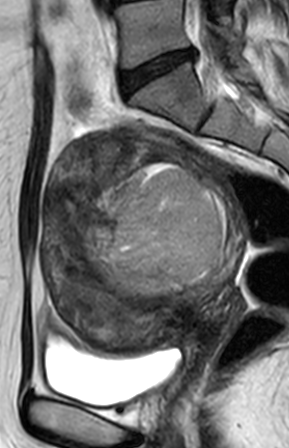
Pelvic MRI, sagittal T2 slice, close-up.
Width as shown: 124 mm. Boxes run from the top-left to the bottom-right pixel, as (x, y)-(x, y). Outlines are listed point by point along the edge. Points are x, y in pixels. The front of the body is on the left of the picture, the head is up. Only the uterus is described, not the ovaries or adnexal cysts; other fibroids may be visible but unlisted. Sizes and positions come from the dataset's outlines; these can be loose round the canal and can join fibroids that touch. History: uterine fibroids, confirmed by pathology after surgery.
This image runs through the myometrium, at the margin of the endometrial canal. Three leiomyomas are recorded on this image. Leiomyoma 1 at (161, 228): 6.5 x 5.7 cm, intermediate T2 signal. Leiomyoma 2 at (72, 273): 7 x 6 mm, intramural. Leiomyoma 3 at (82, 308): 7 x 5 mm, intramural.